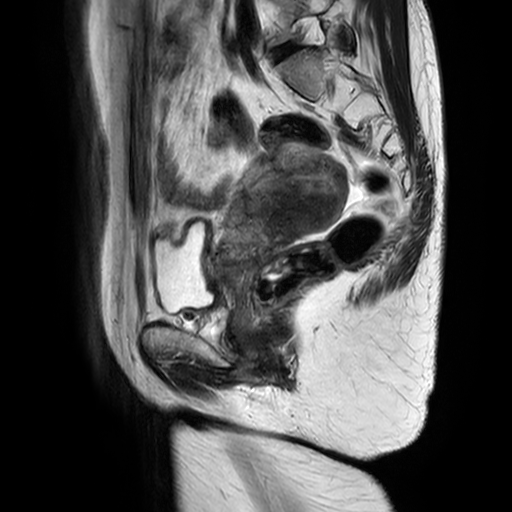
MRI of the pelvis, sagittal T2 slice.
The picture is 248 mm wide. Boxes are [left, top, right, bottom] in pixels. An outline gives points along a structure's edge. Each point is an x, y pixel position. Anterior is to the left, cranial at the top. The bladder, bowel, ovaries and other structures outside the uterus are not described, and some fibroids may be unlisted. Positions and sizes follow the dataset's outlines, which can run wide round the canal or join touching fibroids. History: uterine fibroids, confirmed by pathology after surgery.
Level: through the lateral part of the uterus. An intramural fibroid measures 1.8 x 1.7 cm. It reaches the serosa. It is hypointense to the myometrium on T2.
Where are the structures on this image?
Uterus: box [213, 141, 347, 267].
The fibroid is seen at box [264, 210, 298, 245].